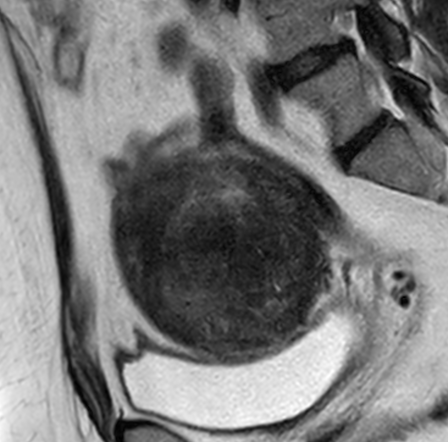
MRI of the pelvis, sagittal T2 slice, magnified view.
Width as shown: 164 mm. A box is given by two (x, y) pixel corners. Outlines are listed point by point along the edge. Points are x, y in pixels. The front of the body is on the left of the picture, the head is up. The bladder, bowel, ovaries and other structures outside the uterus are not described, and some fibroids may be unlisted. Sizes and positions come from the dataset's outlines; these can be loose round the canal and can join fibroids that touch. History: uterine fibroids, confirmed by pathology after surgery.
Level: through the lateral part of the uterus, away from the endometrium. There is a 5.9 x 5.8 cm fibroid. It is heterogeneous on T2, with areas of lower and higher signal.